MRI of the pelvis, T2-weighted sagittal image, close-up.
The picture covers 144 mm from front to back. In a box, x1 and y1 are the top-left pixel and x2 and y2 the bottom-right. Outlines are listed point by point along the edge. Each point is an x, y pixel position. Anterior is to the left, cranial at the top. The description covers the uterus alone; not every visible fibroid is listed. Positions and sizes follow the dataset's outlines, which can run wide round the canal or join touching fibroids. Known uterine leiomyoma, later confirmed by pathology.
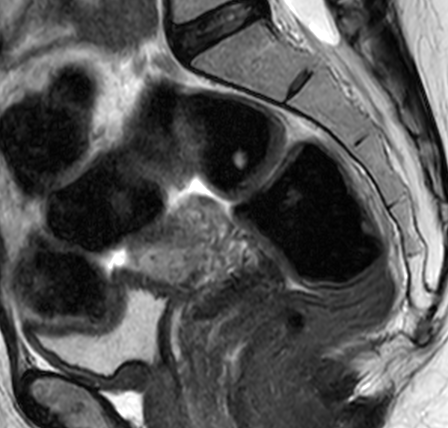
Level: through the lateral part of the uterus, away from the endometrium.
The uterus occupies box x1=122 y1=196 x2=283 y2=319.